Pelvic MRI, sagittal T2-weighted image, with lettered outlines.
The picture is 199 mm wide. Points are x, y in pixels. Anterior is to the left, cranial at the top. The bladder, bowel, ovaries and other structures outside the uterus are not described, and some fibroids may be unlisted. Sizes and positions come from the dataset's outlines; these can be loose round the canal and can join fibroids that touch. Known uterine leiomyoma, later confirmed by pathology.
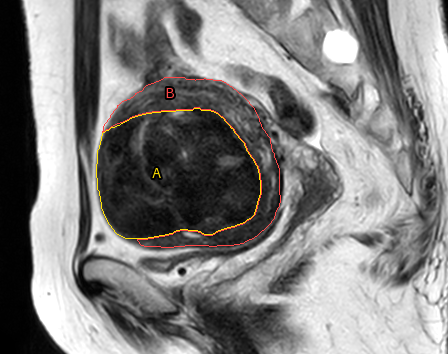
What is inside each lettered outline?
A: fibroid
B: myometrium
Level: through the lateral part of the uterus, away from the endometrium. A 77 x 69 mm intramural/subserosal fibroid is seen. On T2 it is hypointense relative to the myometrium.